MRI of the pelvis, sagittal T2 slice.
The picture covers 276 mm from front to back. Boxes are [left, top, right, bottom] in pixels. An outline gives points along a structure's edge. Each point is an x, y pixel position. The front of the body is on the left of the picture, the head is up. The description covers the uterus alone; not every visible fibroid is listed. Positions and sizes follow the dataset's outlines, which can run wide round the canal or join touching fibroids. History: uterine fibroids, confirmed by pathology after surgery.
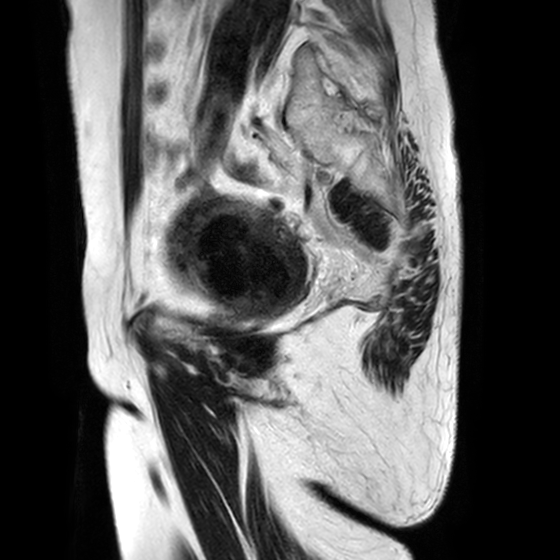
Findings: The plane lies through the lateral part of the uterus. Three leiomyomas are recorded on this image. Leiomyoma 1: 2.8 x 1.9 cm. Leiomyoma 2: 3.1 x 1.8 cm, intramural. Leiomyoma 3: 2.5 x 1.9 cm, intramural. All are hypointense to the myometrium on T2.
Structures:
- Uterus with any fibroids: box [160, 197, 308, 314]
- Leiomyoma 1: box [197, 214, 247, 256]
- Leiomyoma 2: box [247, 242, 287, 295]
- Leiomyoma 3: box [208, 256, 247, 299]
Impression: Uterine leiomyomas; the largest on this image measures 2.8 x 1.9 cm.